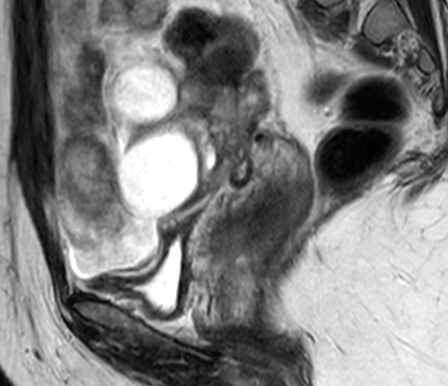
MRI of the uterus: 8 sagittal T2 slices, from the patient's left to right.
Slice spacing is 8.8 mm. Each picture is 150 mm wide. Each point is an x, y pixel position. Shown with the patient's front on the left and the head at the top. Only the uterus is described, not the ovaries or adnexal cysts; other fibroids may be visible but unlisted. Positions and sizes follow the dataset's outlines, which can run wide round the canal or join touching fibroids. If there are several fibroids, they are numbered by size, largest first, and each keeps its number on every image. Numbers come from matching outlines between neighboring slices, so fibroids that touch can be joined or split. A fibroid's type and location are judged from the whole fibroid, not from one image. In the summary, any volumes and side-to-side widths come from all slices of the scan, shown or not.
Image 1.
This image runs through the cervix, with little or none of the uterine body in plane.
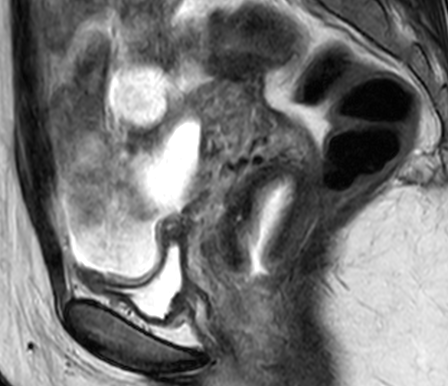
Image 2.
This image runs through the cervix and its canal but beside the endometrium.
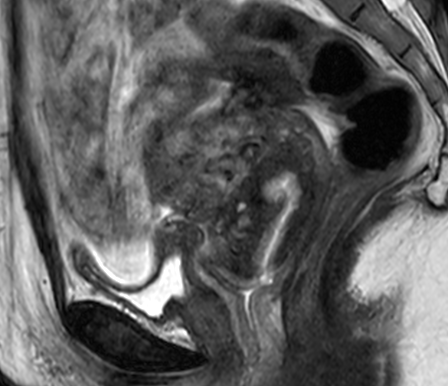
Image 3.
Level: through the cervix and its canal but beside the endometrium.
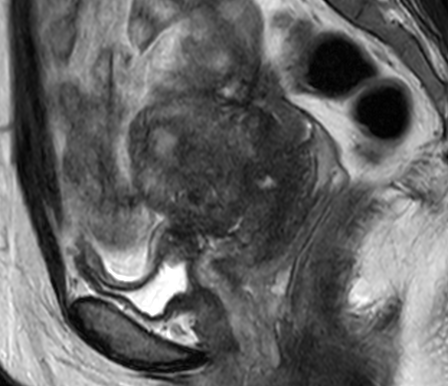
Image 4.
This image runs through the endometrial canal. A 10 x 9 mm leiomyoma is seen low in the anterior body, near the isthmus at (198, 189). This slice cuts it off-center. It is T2 isointense to the myometrium.
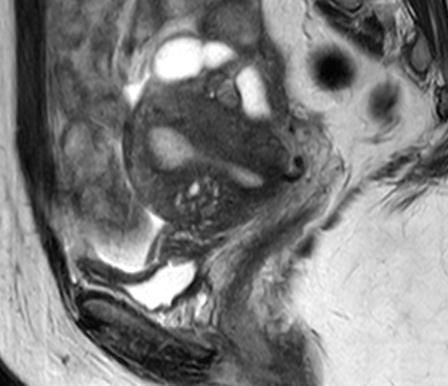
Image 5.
Level: through the body of the uterus and its endometrium. There is a 2.2 x 1.8 cm intramural/subserosal leiomyoma low in the anterior body, near the isthmus at (203, 200).
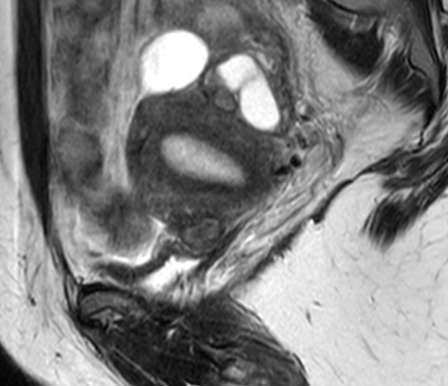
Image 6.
Level: through the body of the uterus and its endometrium. A 1.1 x 0.7 cm leiomyoma is seen low in the anterior body, near the isthmus at (189, 212). It is about isointense to the myometrium on T2.
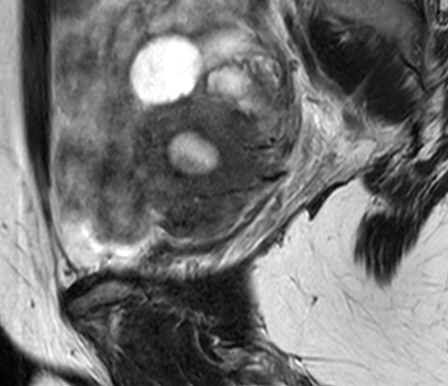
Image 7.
The slice passes through the endometrial canal.
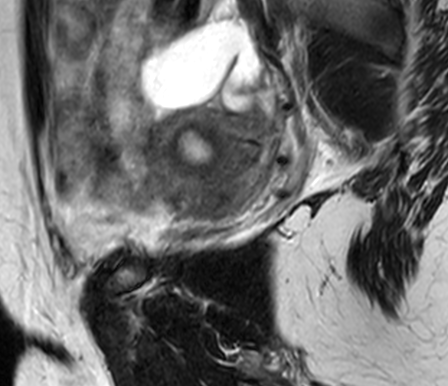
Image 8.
The slice passes through the endometrial canal.
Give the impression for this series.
- Anteverted uterus.
- There are at least two leiomyomas.
- The largest (image 5): 2.2 x 1.8 cm, intramural/subserosal, in the anterior body just above the isthmus.
- Pathology after surgery confirmed uterine fibroids.